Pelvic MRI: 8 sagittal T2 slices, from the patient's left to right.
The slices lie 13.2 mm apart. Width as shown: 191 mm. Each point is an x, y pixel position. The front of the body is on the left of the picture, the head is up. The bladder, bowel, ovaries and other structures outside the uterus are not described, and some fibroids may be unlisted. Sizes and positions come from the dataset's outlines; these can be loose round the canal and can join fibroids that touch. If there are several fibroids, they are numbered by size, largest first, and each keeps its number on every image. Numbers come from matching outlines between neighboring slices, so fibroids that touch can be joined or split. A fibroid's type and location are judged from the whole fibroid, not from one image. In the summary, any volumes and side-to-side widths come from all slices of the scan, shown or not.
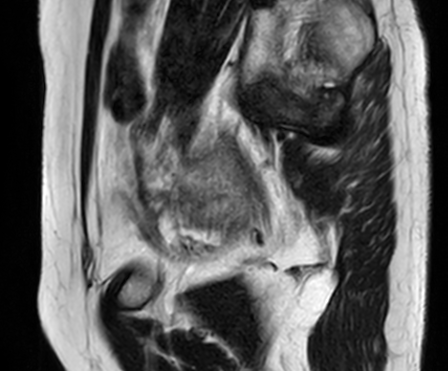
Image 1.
The plane lies through the left lateral part of the uterus, away from the endometrium. Points: myometrium (217, 203).
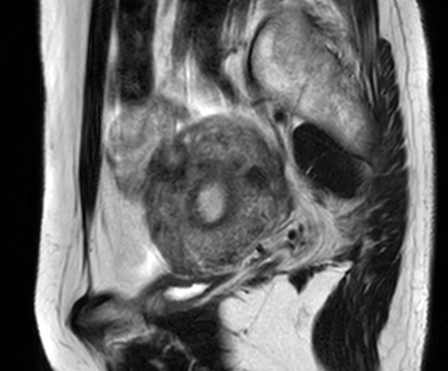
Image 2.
The slice passes through the endometrial canal. At least two leiomyomas are seen. Leiomyoma 3: 1.9 x 1.8 cm, intramural/subserosal, in the anterior fundus. Leiomyoma 4: 1.1 x 0.8 cm, intramural, low in the posterior body, near the isthmus, T2 hypointense to the myometrium. Points: myometrium (223, 148), endometrial canal (212, 201), leiomyoma 3 (170, 159), leiomyoma 4 (259, 178).
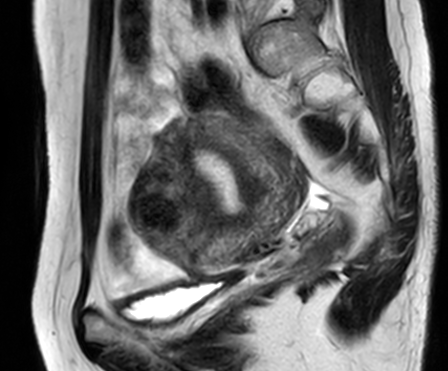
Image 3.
The slice passes through the body of the uterus and its endometrium. Two leiomyomas are recorded on this image. Leiomyoma 2: 2.2 x 2.0 cm, intramural, in the anterior fundus, T2 hypointense to the myometrium. Leiomyoma 3: 1.2 x 1.2 cm, intramural/subserosal, in the anterior fundus. Points: myometrium (271, 182), endometrial canal (212, 166), leiomyoma 2 (158, 211), leiomyoma 3 (164, 171).
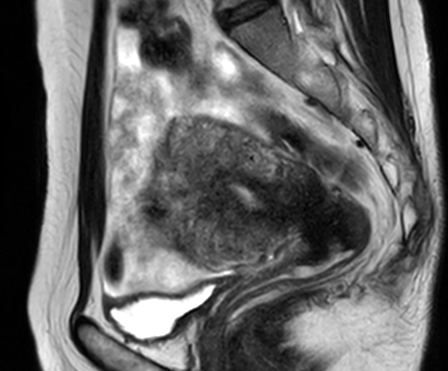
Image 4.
Level: through the body of the uterus and its endometrium. At least one leiomyoma is seen. Leiomyoma 2: 1.2 x 0.9 cm, in the anterior fundus, T2 hypointense to the myometrium. Points: myometrium (197, 157), endometrial canal (247, 196), leiomyoma 2 (155, 210).
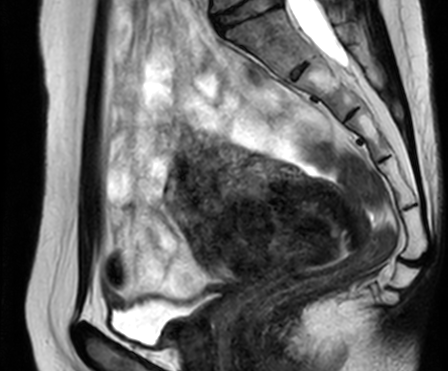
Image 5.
Level: through the cervix and its canal but beside the endometrium. One leiomyoma is recorded on this image. Leiomyoma 1: 3.5 x 3.1 cm, intramural/subserosal, in the right lateral body, T2 hypointense to the myometrium. A 4 mm nabothian cyst is seen. Points: myometrium (208, 169), endocervical canal (316, 209), leiomyoma 1 (240, 231), nabothian cyst (334, 234).
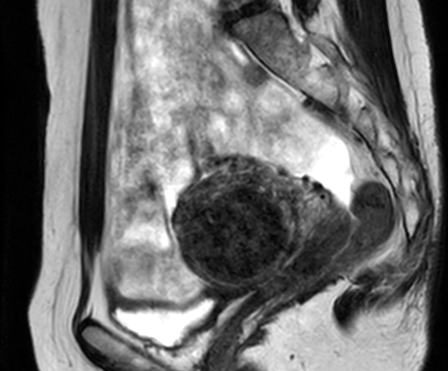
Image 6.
The plane lies through the right lateral part of the uterus, away from the endometrium. One leiomyoma is recorded on this image. Leiomyoma 1: 4.2 x 3.8 cm, intramural/subserosal, in the right lateral uterine body, T2 hypointense to the myometrium. Points: myometrium (216, 176), leiomyoma 1 (238, 235).
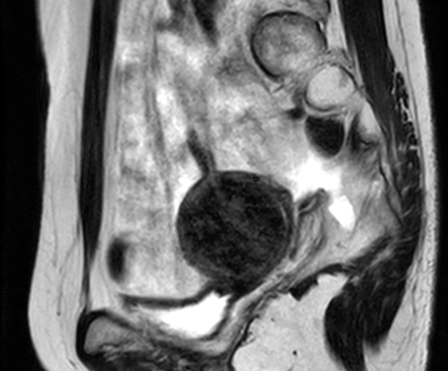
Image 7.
This image runs through the right lateral part of the uterus. At least one leiomyoma is seen. Leiomyoma 1: 4.5 x 4.0 cm, intramural/subserosal, in the right lateral uterine body, T2 hypointense to the myometrium. Leiomyoma 1 bulges the serosal contour. Points: myometrium (284, 198), leiomyoma 1 (238, 227).
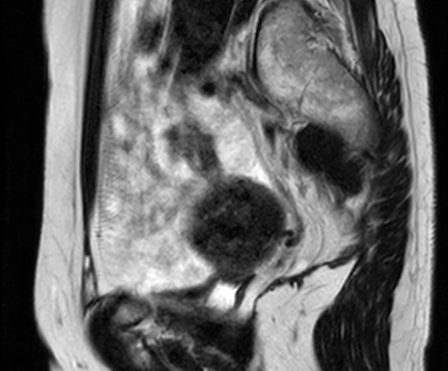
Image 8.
This image runs through fibroid tissue at the edge of the uterus. At least one leiomyoma is seen. Leiomyoma 1: 4.4 x 4.1 cm, intramural/subserosal, in the right lateral body, T2 hypointense to the myometrium. Points: leiomyoma 1 (238, 223).
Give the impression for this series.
The uterus lies anteverted. With any fibroids the uterus measures about 9.6 x 6.1 x 10.6 cm (two sagittal diameters x width) and 300 mL. There are at least five leiomyomas. Leiomyoma 1, the largest (image 7): 4.5 x 4.0 cm, intramural/subserosal, in the right lateral uterine body, T2 hypointense to the myometrium. Leiomyoma 2 (image 3): 2.2 x 2.0 x 2.6 cm, intramural, in the anterior fundus, T2 hypointense to the myometrium. Leiomyoma 3 (image 2): 1.9 x 1.8 cm, intramural/subserosal, in the anterior fundus. The leiomyomas together take up about 74 mL. One nabothian cyst of 4 mm.